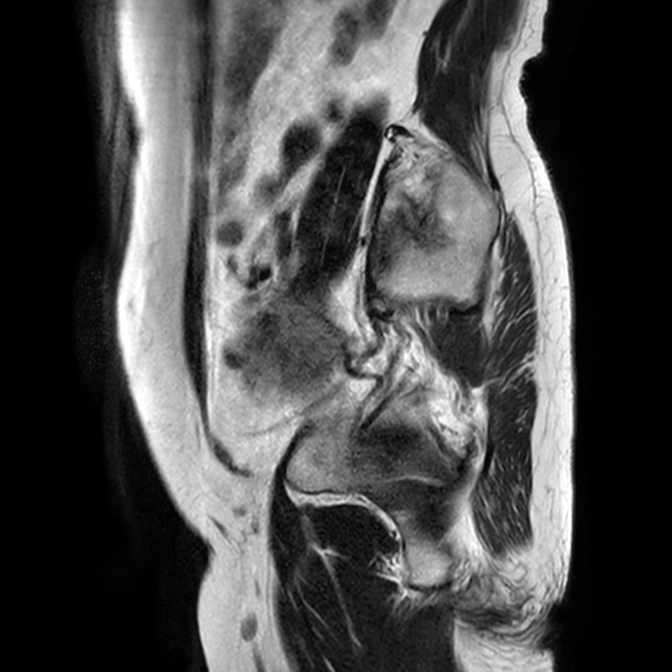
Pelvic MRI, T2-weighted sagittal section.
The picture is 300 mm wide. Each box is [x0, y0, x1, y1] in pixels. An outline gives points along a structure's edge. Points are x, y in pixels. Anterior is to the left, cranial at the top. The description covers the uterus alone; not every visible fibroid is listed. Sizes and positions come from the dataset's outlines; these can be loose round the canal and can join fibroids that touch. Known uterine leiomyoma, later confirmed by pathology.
The plane lies through the lateral part of the uterus, away from the endometrium.
On this image:
- Uterus: outline 299,285 323,288 337,298 351,340 347,365 322,388 297,399 258,399 239,378 237,322 267,294